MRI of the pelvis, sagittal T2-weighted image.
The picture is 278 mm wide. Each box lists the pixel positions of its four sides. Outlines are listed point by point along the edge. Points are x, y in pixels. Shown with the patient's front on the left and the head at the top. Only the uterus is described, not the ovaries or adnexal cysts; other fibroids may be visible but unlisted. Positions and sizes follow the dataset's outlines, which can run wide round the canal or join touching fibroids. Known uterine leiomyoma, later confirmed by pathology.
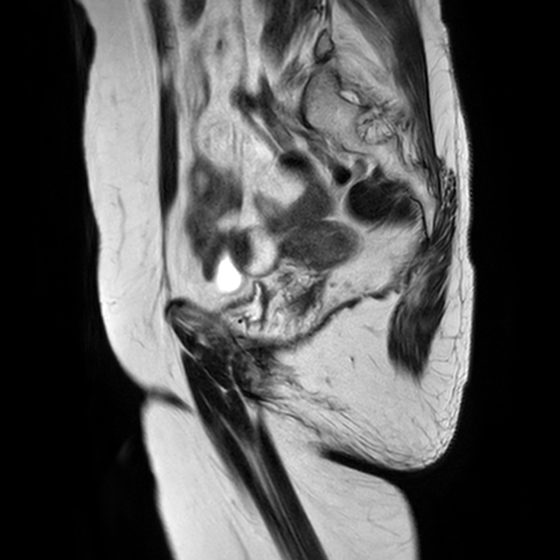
Level: through the lateral part of the uterus.
On this image:
- Whole uterus: box left=279, top=223, right=360, bottom=268